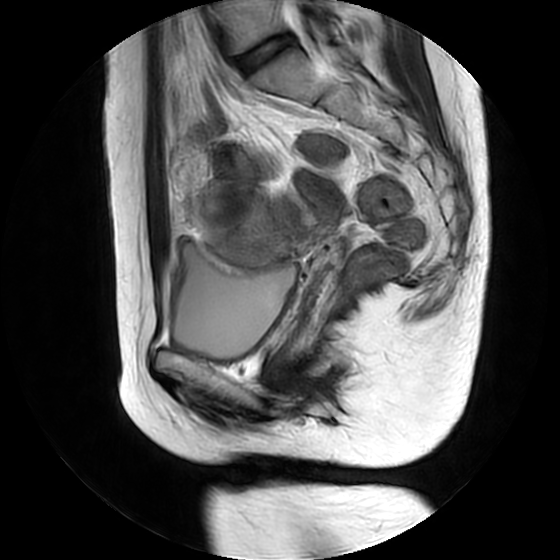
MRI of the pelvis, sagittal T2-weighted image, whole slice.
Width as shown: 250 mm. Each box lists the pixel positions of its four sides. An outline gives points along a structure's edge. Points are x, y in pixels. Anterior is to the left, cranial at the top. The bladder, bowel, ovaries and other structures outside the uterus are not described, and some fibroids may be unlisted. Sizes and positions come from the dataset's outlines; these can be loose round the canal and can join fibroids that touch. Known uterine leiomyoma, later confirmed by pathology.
This image runs through the lateral part of the uterus, away from the endometrium. A fibroid at (227, 206) measures 2.5 x 1.9 cm. It is T2 hypointense to the myometrium.